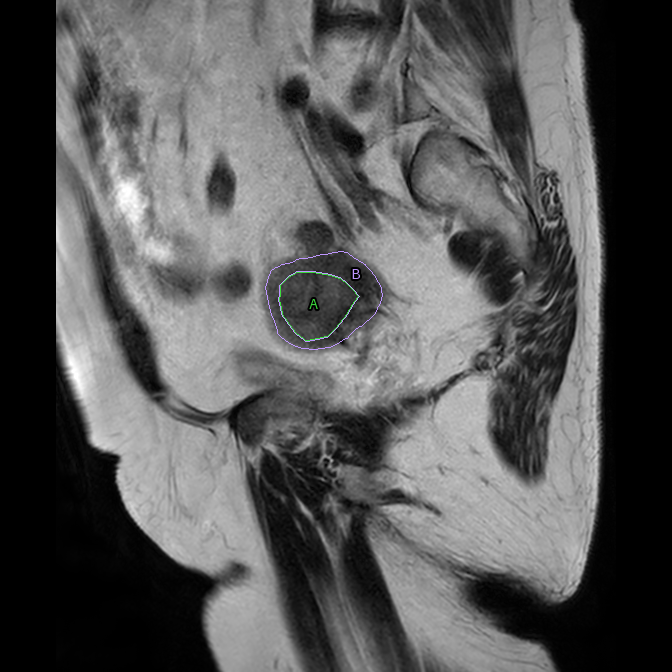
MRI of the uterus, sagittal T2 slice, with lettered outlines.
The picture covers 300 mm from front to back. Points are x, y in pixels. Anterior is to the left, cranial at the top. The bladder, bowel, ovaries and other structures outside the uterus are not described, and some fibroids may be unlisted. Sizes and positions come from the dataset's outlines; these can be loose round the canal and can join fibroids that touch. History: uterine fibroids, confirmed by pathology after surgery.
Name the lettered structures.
A: leiomyoma
B: myometrium
This image runs through the lateral part of the uterus, away from the endometrium. A 36 x 31 mm leiomyoma is seen. It is about isointense to the myometrium on T2.